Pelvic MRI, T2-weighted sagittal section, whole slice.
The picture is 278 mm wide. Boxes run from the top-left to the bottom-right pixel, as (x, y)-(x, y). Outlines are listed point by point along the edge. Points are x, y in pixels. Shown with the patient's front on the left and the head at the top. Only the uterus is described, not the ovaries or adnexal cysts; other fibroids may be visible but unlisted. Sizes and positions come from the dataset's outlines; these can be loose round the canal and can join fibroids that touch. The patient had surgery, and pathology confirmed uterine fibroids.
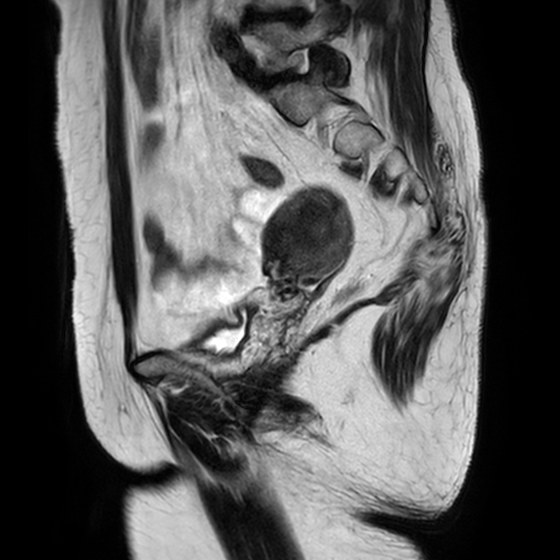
Level: through the lateral part of the uterus, away from the endometrium. An intramural fibroid measures 25 x 16 mm. It is hypointense to the myometrium on T2.
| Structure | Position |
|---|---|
| uterus with any fibroids | outline (307, 184) (327, 185) (345, 199) (353, 223) (352, 248) (324, 290) (283, 297) (263, 273) (260, 231) (274, 211) |
| fibroid | outline (308, 197) (326, 207) (331, 216) (332, 238) (320, 245) (310, 236) (298, 217) (301, 204) |